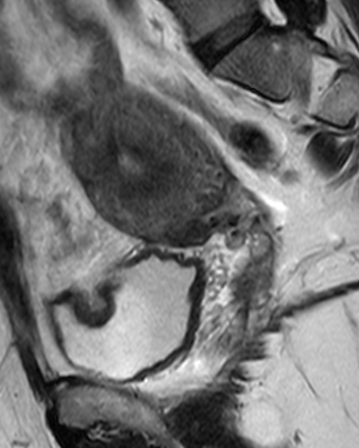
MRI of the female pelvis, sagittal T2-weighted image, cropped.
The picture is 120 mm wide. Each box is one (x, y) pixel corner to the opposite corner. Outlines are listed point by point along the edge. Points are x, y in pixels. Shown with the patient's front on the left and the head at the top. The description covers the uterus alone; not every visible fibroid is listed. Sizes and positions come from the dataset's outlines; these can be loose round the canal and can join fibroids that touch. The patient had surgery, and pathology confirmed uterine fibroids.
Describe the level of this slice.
Level: through the myometrium, at the margin of the endometrial canal.
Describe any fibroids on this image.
There is a 6 x 3 mm intramural fibroid at (135, 149).
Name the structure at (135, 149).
Fibroid.
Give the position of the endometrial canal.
Box (120, 155) to (139, 174).